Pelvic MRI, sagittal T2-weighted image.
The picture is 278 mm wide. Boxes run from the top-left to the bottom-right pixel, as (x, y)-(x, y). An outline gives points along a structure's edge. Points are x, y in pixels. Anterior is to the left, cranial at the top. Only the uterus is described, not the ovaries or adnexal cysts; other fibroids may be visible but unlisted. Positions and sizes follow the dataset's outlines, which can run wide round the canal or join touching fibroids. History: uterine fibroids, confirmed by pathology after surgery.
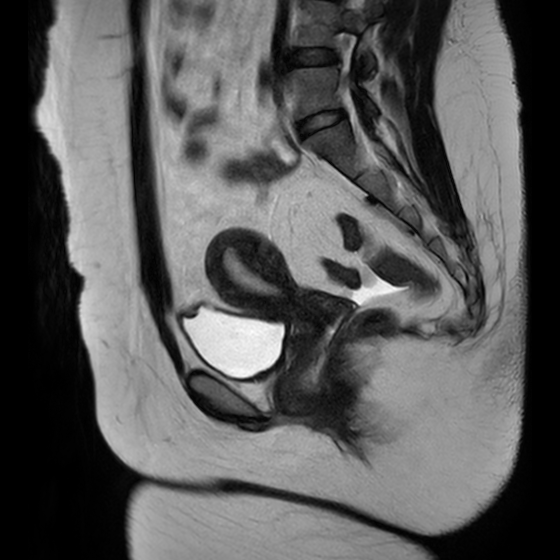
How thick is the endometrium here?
Endometrial thickness is about 8 mm here.
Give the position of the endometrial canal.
Outline (230, 247) (236, 251) (243, 263) (249, 269) (284, 294) (258, 295) (249, 293) (237, 286) (229, 277) (222, 263) (223, 252) (225, 249).
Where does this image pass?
The plane lies through the body of the uterus and its endometrium.